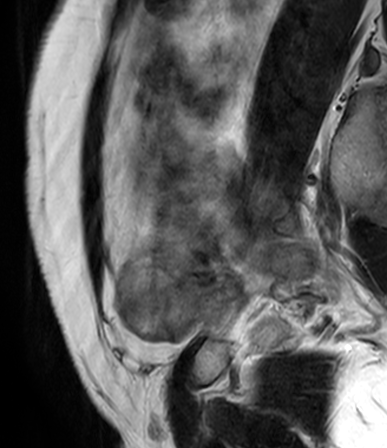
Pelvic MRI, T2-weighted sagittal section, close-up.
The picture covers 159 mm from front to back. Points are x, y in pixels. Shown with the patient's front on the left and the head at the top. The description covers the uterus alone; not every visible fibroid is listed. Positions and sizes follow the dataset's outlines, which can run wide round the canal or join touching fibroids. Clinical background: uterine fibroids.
The plane lies through the lateral part of the uterus, away from the endometrium.
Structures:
- Myometrium: (162, 295)